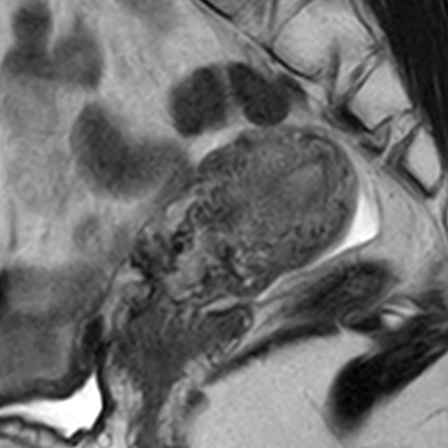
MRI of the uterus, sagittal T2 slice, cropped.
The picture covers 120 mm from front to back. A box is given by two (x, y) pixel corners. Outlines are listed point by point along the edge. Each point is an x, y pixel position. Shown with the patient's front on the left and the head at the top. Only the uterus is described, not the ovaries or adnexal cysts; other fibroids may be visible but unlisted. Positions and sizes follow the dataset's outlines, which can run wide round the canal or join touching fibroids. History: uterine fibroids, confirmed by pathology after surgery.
The slice passes through the edge of the endometrial canal.
The uterus lies at outline (277, 130) (317, 135) (350, 164) (355, 200) (347, 229) (265, 287) (197, 305) (175, 352) (132, 342) (107, 314) (109, 292) (154, 215) (217, 149).
The endometrial canal is seen at box (283, 162)-(322, 179).